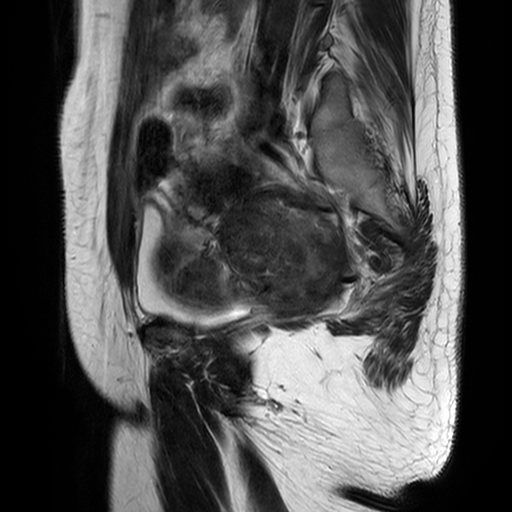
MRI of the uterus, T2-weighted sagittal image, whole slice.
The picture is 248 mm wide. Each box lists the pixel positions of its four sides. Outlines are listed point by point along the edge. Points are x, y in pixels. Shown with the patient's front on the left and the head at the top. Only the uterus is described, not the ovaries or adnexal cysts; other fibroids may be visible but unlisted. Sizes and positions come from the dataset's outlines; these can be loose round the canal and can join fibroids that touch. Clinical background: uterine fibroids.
Level: through the lateral part of the uterus. Three fibroids are recorded on this image. Fibroid 1: 64 x 52 mm. Fibroid 2: 40 x 26 mm. Fibroid 3: 35 x 23 mm. All are T2 hypointense to the myometrium.
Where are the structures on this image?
Uterus: box left=150, top=151, right=348, bottom=316.
Fibroid 1 is seen at box left=221, top=188, right=341, bottom=307.
Fibroid 2: box left=160, top=239, right=220, bottom=305.
Fibroid 3: box left=189, top=166, right=259, bottom=214.